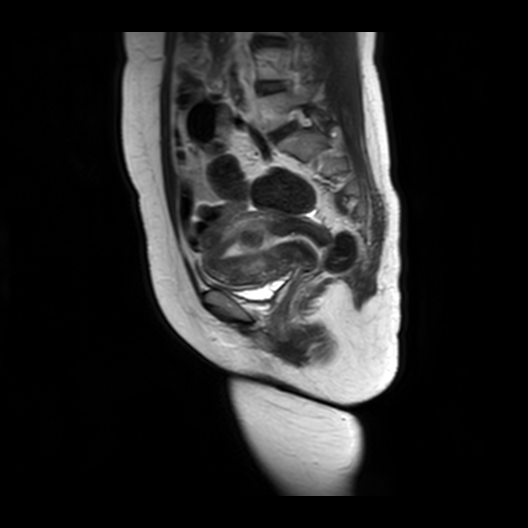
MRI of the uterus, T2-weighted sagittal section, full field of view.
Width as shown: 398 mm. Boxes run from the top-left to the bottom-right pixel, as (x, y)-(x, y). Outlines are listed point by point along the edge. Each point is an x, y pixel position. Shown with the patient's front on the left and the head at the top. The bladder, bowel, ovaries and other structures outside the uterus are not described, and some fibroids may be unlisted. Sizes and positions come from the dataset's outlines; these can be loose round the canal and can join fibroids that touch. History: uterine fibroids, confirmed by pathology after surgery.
This image runs through the endometrial and endocervical canals. The uterus is anteverted. Two fibroids are recorded on this image. Fibroid 1: 2.0 x 1.6 cm. Fibroid 2: 1.8 x 1.3 cm, intramural, at the posterior fundus, T2 hypointense to the myometrium. This slice cuts fibroid 1 off-center.
The whole uterus lies at outline (265, 209) (283, 210) (314, 220) (328, 230) (331, 241) (320, 249) (312, 267) (293, 263) (284, 274) (241, 284) (223, 284) (211, 278) (202, 267) (203, 251) (200, 247) (207, 228) (240, 213).
The endometrial and endocervical canal is seen at outline (292, 233) (304, 234) (312, 238) (321, 250) (319, 255) (307, 241) (300, 238) (292, 238) (257, 252) (231, 255) (222, 259) (218, 257) (229, 246) (236, 243) (240, 243) (241, 246) (247, 250) (257, 250) (263, 246) (264, 241) (268, 238) (283, 237).
Fibroid 1: outline (244, 231) (253, 231) (261, 234) (263, 237) (262, 246) (257, 249) (247, 249) (242, 246) (239, 240) (239, 234).
Fibroid 2: outline (209, 231) (220, 233) (222, 235) (217, 243) (211, 248) (203, 248) (203, 235) (205, 232).